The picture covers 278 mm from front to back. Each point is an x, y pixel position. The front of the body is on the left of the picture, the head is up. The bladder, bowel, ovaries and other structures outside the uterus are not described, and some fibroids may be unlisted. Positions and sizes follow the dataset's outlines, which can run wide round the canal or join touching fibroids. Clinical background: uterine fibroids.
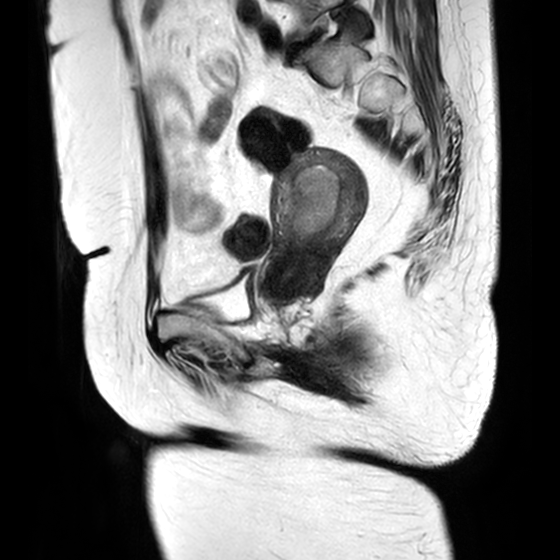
MRI of the uterus, sagittal T2-weighted image.
The slice passes along the endocervical canal and up the endometrial canal. In this plane the uterus measures 82 x 49 mm. Endometrial thickness is about 10 mm here.
Myometrium: (317, 254).
The endometrium is seen at (315, 189).
Endocervical canal: (291, 267).